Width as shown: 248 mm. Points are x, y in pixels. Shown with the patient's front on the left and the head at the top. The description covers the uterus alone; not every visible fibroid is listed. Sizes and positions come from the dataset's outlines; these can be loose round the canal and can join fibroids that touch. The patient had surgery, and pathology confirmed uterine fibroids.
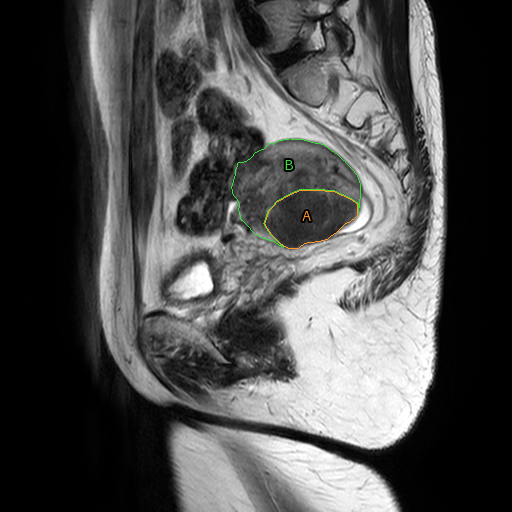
MRI of the uterus, T2-weighted sagittal section, with lettered outlines.
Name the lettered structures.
A: fibroid
B: myometrium
The slice passes through the lateral part of the uterus. A 4.7 x 2.8 cm intramural/subserosal fibroid is seen. It lies mostly within the myometrium and has a subserosal part. It is T2 hypointense to the myometrium.